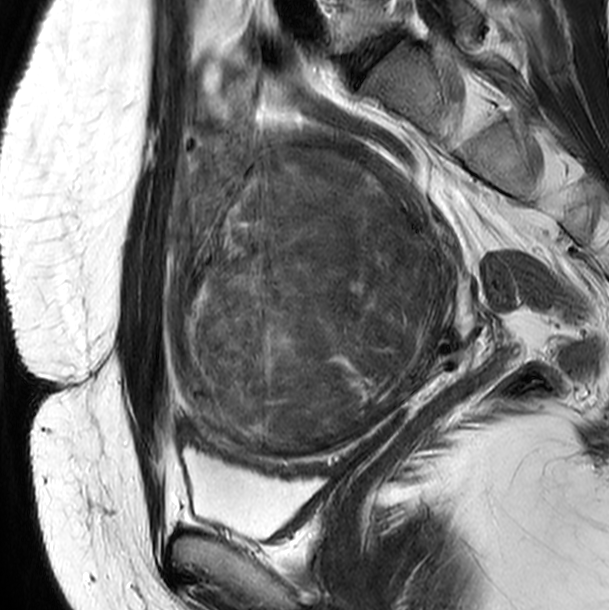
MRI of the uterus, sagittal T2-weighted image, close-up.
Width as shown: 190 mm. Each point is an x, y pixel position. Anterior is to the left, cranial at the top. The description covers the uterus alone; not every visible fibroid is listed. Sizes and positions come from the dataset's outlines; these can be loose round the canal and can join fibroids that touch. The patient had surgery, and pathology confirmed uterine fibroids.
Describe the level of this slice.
Level: through the lateral part of the uterus, away from the endometrium.
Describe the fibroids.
A myoma measures 9.5 x 7.7 cm. It is about isointense to the myometrium on T2.
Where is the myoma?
(322, 295).